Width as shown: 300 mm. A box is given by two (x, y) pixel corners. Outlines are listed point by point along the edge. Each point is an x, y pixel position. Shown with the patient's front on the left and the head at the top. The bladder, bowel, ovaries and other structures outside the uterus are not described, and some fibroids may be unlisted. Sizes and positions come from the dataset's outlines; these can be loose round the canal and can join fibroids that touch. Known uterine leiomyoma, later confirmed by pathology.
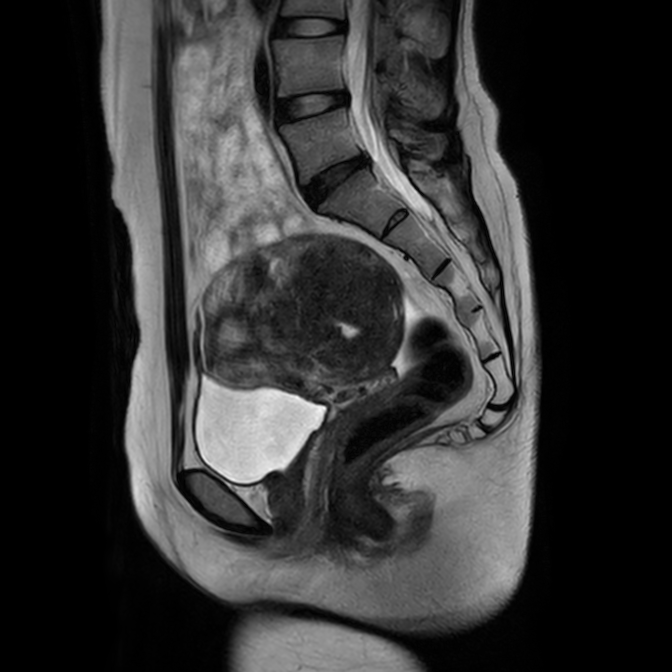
MRI of the female pelvis, T2-weighted sagittal image, full field of view.
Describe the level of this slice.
The plane lies through the body of the uterus and its endometrium.
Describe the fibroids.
A 6.8 x 5.3 cm leiomyoma is seen in the posterior body.
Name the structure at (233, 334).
Endometrial canal.
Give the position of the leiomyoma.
Box (250, 246)-(394, 370).